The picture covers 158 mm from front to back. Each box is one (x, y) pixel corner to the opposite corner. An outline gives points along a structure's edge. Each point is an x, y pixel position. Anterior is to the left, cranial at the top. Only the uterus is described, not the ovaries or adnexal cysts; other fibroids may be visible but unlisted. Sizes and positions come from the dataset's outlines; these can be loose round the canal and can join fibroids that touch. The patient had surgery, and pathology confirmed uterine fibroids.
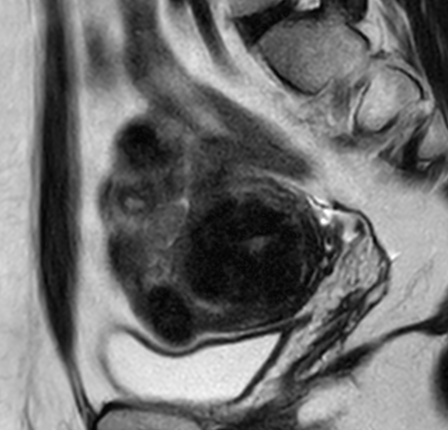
MRI of the pelvis, T2-weighted sagittal section, magnified view.
The plane lies through the edge of the endometrial canal. At least four myomas are seen. Myoma 1: 4.5 x 4.3 cm, intramural, in the anterior body, T2 hypointense to the myometrium. Myoma 2: 2.4 x 1.5 cm, intramural/subserosal, in the anterior body, T2 hypointense to the myometrium. Myoma 3: 2.0 x 1.6 cm, intramural/subserosal, in the posterior fundus, T2 hypointense to the myometrium. Myoma 4: 1.3 x 0.5 cm, in the anterior fundus.
The whole uterus lies at outline 139,115 173,120 261,169 315,215 326,261 318,289 301,309 247,330 202,330 184,346 157,340 138,319 110,273 98,195 118,156 120,131.
Endometrial canal: box (125, 197) to (144, 208).
Myoma 1: outline 226,198 239,205 257,200 288,212 288,222 298,228 301,287 275,308 259,301 207,302 181,274 194,226.
Myoma 2 lies at outline 155,284 170,285 181,296 193,319 193,329 186,343 167,344 155,337 146,313 146,298.
Myoma 3: outline 134,121 142,121 150,127 170,149 170,156 157,167 131,164 128,156 117,145 117,139.
Myoma 4 lies at box (108, 236) to (120, 271).